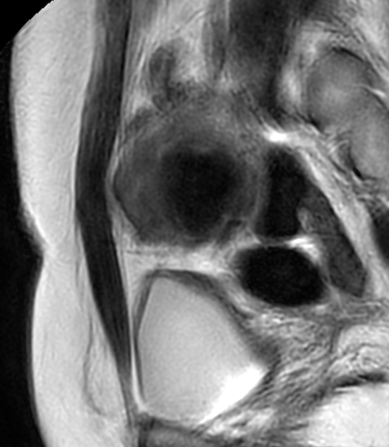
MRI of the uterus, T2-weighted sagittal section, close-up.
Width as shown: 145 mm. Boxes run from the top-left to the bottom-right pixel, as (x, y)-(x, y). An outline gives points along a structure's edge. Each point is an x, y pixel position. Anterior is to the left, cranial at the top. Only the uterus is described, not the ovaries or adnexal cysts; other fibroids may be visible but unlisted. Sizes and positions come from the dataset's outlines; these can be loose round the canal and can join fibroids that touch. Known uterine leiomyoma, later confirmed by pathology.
The plane lies through the lateral part of the uterus. There is a 37 x 32 mm intramural fibroid. On T2 it is hypointense relative to the myometrium.